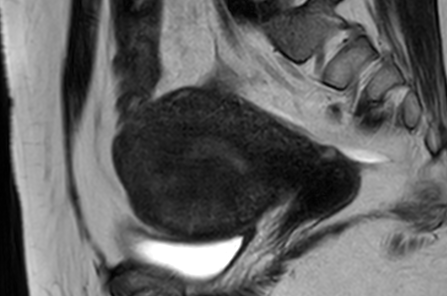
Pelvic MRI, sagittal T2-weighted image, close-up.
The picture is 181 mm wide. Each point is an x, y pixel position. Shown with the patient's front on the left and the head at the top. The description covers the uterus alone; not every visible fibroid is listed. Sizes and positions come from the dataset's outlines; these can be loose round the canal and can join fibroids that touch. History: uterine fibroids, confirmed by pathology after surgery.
This image runs through the body of the uterus and its endometrium. A 32 x 24 mm submucosal fibroid is seen in the anterior body. It borders the endometrium but lies partly within the myometrium. It is T2 isointense to the myometrium.
Positions:
- Myometrium: (147, 151)
- Endometrium: (211, 147)
- Fibroid: (212, 187)